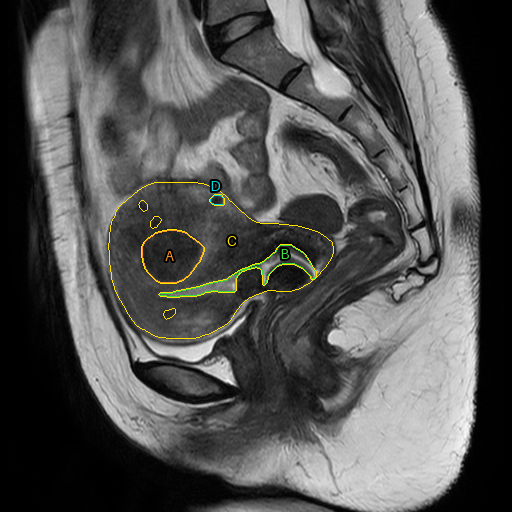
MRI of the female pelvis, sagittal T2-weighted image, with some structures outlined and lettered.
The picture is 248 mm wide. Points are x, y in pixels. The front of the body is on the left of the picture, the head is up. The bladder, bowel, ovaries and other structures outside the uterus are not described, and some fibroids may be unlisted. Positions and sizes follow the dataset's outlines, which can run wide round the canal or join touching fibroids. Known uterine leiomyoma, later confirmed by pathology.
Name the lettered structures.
A: leiomyoma 1
B: endometrial and endocervical canal
C: myometrium and cervical stroma
D: leiomyoma 2
This image runs through the endometrial and endocervical canals. Anteverted uterus. In this plane the uterus measures 10.9 x 7.7 cm, leiomyomas included. Five leiomyomas are recorded on this image. Leiomyoma 1 at (170, 256): 3.0 x 2.6 cm, intramural, in the posterior body just below the fundus, T2 hypointense to the myometrium. Leiomyoma 2 at (216, 199): 7 x 6 mm, intramural, in the posterior body just above the isthmus. Leiomyoma 3 at (156, 220): 6 x 4 mm, intramural, at the posterior fundus. Leiomyoma 4 at (170, 313): 6 x 4 mm, in the anterior fundus. Leiomyoma 5 at (143, 205): 5 x 4 mm, intramural, at the posterior fundus. Endometrial thickness is about 6 mm here.